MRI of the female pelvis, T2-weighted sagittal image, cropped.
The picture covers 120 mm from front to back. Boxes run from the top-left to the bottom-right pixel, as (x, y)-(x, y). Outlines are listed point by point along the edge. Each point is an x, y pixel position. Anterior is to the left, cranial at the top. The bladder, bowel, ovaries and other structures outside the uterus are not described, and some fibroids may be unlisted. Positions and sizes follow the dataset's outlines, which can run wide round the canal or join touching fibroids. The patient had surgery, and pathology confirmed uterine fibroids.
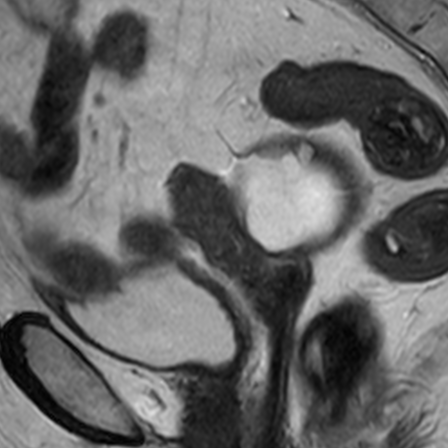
The slice passes through the myometrium beside the endometrial canal.
Uterus with any fibroids: outline (179, 165) (221, 181) (242, 233) (288, 271) (289, 291) (277, 326) (257, 318) (226, 273) (174, 226) (167, 179).